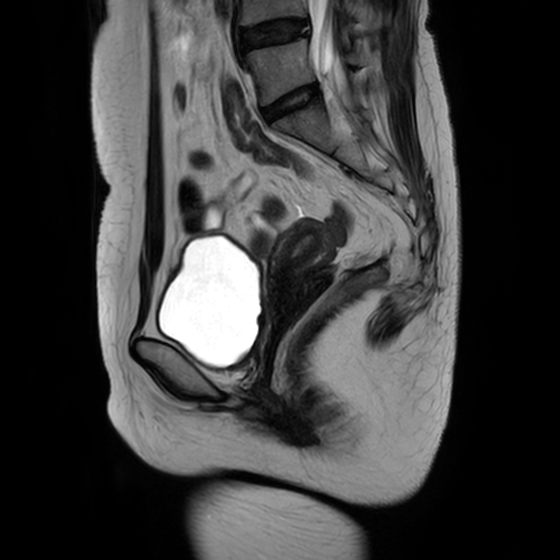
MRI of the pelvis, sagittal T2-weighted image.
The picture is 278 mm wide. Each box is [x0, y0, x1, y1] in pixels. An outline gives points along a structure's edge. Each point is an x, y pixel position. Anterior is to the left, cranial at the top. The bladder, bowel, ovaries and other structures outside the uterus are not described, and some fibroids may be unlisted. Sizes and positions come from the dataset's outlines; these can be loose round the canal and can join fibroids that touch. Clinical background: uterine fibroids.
The slice passes through the body of the uterus and its endometrium.
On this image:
- Whole uterus: outline 302,217 315,219 331,229 337,255 326,267 300,282 298,309 284,324 277,325 267,299 266,256 278,234
- Endometrium: outline 307,236 312,236 311,242 302,252 293,257 292,256 295,252 296,246